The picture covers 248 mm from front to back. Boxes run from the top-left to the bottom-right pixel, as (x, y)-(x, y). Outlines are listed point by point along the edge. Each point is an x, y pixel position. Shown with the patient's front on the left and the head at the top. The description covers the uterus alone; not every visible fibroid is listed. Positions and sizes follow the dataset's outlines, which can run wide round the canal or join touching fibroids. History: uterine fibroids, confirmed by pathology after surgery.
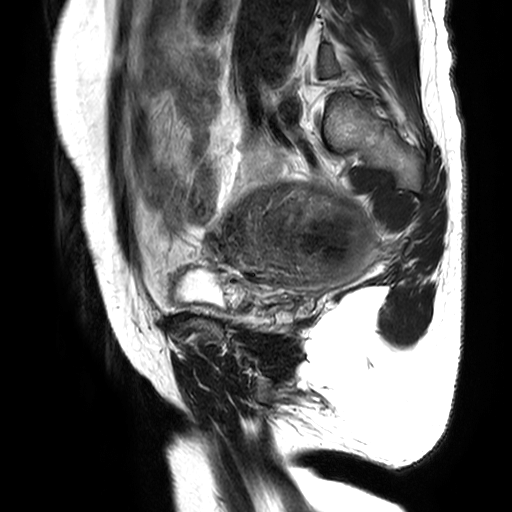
Pelvic MRI, T2-weighted sagittal image.
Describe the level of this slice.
This image runs through the lateral part of the uterus.
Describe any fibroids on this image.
A 29 x 24 mm myoma is seen at (329, 233). It is larger on neighboring slices. On T2 it is hypointense relative to the myometrium.
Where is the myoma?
Box (300, 216)-(354, 259).